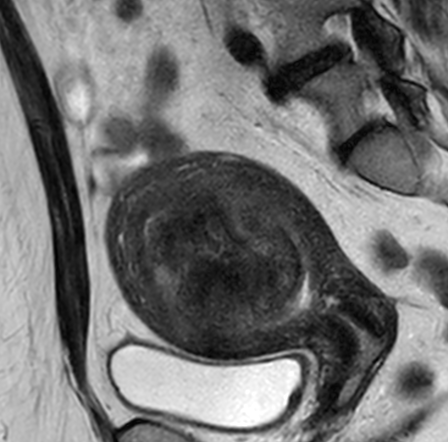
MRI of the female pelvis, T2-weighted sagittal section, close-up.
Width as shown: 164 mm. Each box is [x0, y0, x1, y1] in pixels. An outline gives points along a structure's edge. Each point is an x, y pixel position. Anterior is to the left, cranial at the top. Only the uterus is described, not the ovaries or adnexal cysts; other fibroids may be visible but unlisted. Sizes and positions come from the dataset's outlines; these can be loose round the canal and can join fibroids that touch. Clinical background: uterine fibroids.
Findings: The slice passes through the endometrial and endocervical canals. Size of the uterus in this plane: 111 x 74 mm, myomas included. A myoma measures 60 x 51 mm. It has heterogeneous T2 signal.
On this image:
- Whole uterus: outline 210,153 247,158 294,183 327,225 341,258 383,299 388,326 359,366 330,375 311,350 299,348 238,359 201,356 159,336 123,300 106,244 115,198 140,169
- Endometrial and endocervical canal: outline 291,236 316,270 317,303 325,305 325,297 332,299 334,303 331,306 338,314 356,324 374,338 374,345 367,354 361,354 355,333 334,314 303,310 277,325 264,326 289,304 299,291 302,278 300,255
- Endometrial canal: outline 148,219 150,219 151,221 147,228 147,233 145,234 144,233 144,231 145,230 145,226 147,225
- Myoma: outline 205,192 232,192 266,208 294,243 298,291 262,325 193,325 171,305 153,266 147,245 151,219
Impression: Uterine myoma, 60 x 51 mm in this plane.